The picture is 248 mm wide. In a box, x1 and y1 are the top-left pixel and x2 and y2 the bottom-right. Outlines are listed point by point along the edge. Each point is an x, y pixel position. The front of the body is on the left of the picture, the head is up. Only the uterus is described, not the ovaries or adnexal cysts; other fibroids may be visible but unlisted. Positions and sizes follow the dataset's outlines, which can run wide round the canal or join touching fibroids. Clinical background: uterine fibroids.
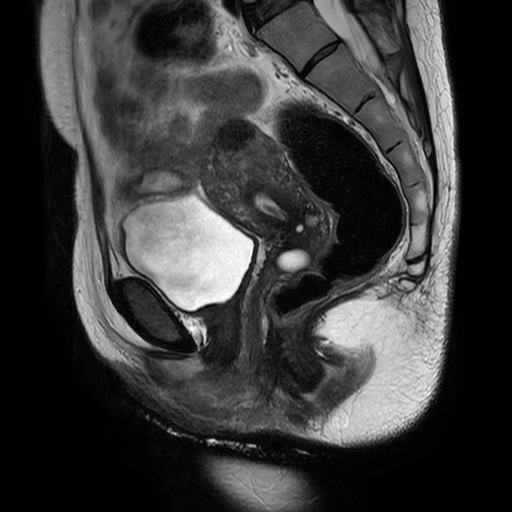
Pelvic MRI, sagittal T2 slice.
The slice passes through the endometrial canal. A fibroid in the posterior fundus measures 2.2 x 1.5 cm. It is T2 hypointense to the myometrium. At least two nabothian cysts are seen, the largest 1.7 cm.
The uterus with any fibroids occupies box x1=202 y1=117 x2=327 y2=271.
The endometrial canal is seen at outline 259,191 264,193 285,212 287,218 286,220 280,219 256,206 255,198.
The fibroid is seen at box x1=212 y1=117 x2=254 y2=149.
Nabothian cyst 1 is seen at box x1=277 y1=250 x2=310 y2=271.
Nabothian cyst 2 lies at box x1=296 y1=224 x2=302 y2=231.